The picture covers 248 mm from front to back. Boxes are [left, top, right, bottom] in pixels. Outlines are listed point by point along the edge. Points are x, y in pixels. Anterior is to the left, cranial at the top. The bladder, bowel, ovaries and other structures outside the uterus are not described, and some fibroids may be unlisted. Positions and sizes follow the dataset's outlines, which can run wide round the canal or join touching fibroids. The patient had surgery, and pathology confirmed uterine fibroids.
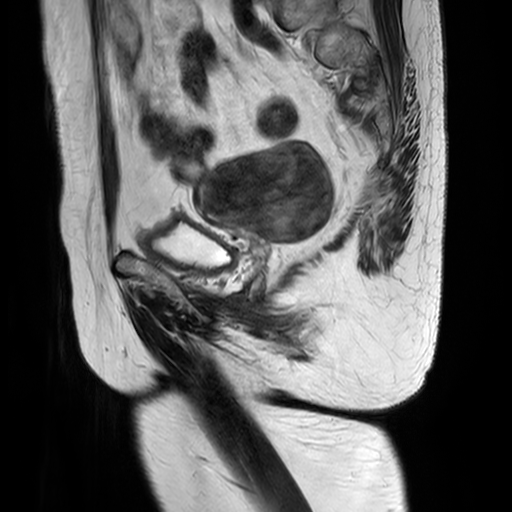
MRI of the female pelvis, sagittal T2-weighted image, full field of view.
The slice passes through a fibroid, away from the endometrium. There is a 6.8 x 5.1 cm myoma.